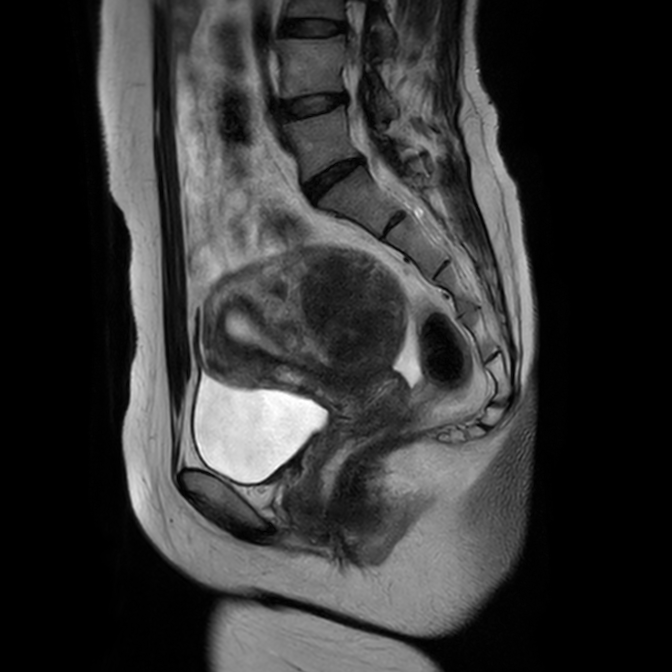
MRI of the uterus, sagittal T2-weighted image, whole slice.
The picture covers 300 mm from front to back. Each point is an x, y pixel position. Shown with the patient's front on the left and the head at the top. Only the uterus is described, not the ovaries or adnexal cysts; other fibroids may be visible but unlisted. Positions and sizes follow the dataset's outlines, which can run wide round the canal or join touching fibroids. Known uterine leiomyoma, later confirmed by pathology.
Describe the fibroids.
Two myomas are recorded on this image. Myoma 1 at (353, 310): 50 x 42 mm, in the posterior body just above the isthmus, T2 hypointense to the myometrium. Myoma 2 at (276, 286): 13 x 10 mm, intramural, in the posterior body just below the fundus. This slice cuts myoma 1 off-center.
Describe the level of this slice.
The slice passes through the body of the uterus and its endometrium.
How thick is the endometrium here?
The endometrium is about 9 mm thick on this image.
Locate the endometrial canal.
(239, 327).